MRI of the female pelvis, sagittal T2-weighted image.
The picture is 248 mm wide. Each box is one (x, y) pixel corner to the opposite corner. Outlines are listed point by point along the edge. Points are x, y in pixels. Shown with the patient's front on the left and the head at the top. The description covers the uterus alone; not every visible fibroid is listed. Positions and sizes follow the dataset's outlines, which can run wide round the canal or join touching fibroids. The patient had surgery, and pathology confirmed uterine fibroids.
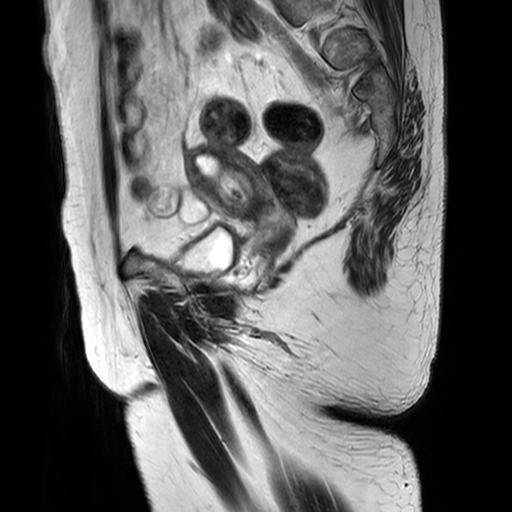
The plane lies through the endometrial canal. A 38 x 27 mm leiomyoma is seen at the posterior isthmus. Endometrial thickness is about 8 mm here.
Uterus (part 1): box (185, 144) to (328, 221).
Uterus (part 2): box (261, 227) to (291, 256).
The endometrial canal is seen at box (196, 155) to (251, 206).
The leiomyoma lies at box (259, 149) to (328, 218).